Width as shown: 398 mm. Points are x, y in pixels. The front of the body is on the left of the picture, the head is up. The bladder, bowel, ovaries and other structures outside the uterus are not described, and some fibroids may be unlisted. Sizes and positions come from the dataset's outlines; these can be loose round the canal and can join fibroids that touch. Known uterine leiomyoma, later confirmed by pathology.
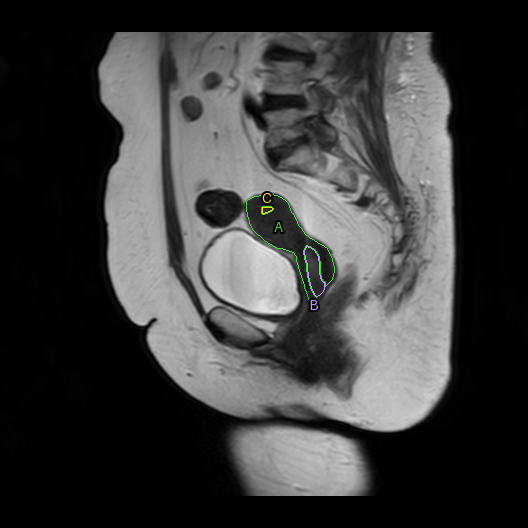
MRI of the pelvis, sagittal T2-weighted image, with some structures outlined and lettered.
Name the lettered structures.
A: myometrium and cervical stroma
B: endocervical canal
C: endometrium
The slice passes through the endocervical canal and the edge of the endometrial canal.